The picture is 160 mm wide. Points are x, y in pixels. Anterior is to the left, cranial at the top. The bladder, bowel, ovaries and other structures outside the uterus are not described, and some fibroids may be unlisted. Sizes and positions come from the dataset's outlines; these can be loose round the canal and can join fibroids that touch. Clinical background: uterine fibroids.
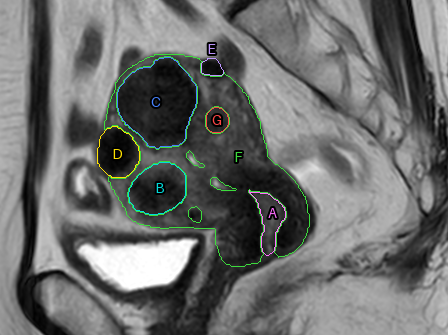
Pelvic MRI, T2-weighted sagittal section, with lettered outlines.
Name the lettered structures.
A: endocervical canal
B: fibroid 2
C: fibroid 1
D: fibroid 3
E: fibroid 5
F: myometrium and cervical stroma
G: fibroid 4
The slice passes through the endocervical canal and the edge of the endometrial canal. At least six fibroids are seen. Fibroid 1 at (157, 102): 3.3 x 2.9 cm, intramural, T2 hypointense to the myometrium. Fibroid 2 at (160, 188): 2.2 x 1.8 cm, in the anterior body, T2 hypointense to the myometrium. Fibroid 3 at (118, 154): 1.9 x 1.6 cm, intramural/subserosal, in the anterior body, T2 hypointense to the myometrium. Fibroid 4 at (217, 120): 10 x 9 mm, intramural, in the posterior uterine body, T2 hypointense to the myometrium. Fibroid 5 at (211, 67): 9 x 7 mm, intramural/subserosal, in the posterior fundus. Fibroid 6 at (195, 214): 6 x 5 mm, intramural, in the anterior isthmus.